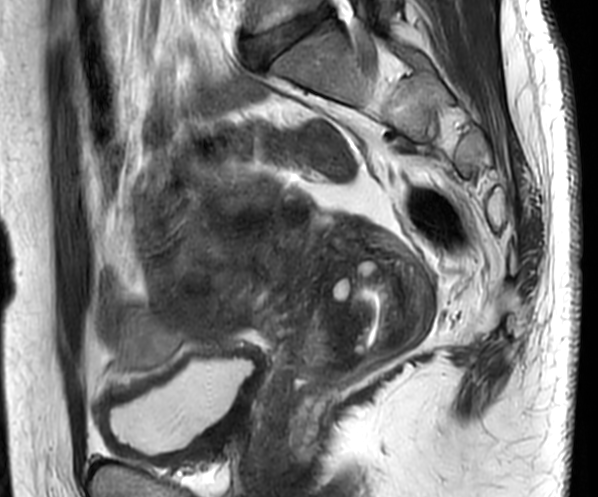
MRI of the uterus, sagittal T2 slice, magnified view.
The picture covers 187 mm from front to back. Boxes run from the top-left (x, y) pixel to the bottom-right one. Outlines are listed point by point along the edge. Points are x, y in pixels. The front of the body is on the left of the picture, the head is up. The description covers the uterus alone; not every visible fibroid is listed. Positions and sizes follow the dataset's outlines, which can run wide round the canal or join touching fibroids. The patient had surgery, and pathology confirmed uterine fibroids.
Findings: This image runs through the cervix and its canal but beside the endometrium. Three myomas are recorded on this image. Myoma 1 at (197, 301): 3.4 x 2.4 cm, T2 isointense to the myometrium. Myoma 2 at (250, 218): 1.5 x 1.0 cm, intramural, T2 hypointense to the myometrium. Myoma 3 at (292, 213): 1.1 x 0.9 cm, intramural, T2 hypointense to the myometrium. Myoma 1 is larger on neighboring slices. There are nabothian cysts, up to 8 mm.
Impression: Uterine myomas; the largest on this image measures 3.4 x 2.4 cm.